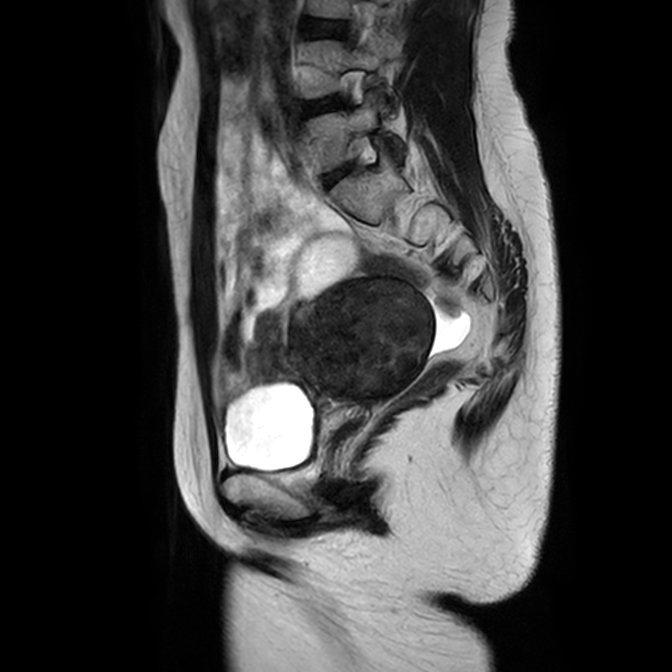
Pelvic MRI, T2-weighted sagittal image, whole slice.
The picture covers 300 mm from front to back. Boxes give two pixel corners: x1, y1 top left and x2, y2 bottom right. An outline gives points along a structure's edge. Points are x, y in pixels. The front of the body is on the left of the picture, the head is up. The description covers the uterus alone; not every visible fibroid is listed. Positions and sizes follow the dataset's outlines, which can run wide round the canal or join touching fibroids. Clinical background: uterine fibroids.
Level: through the lateral part of the uterus. A 6.0 x 5.7 cm leiomyoma is seen. It is about isointense to the myometrium on T2.
Structures:
- Uterus with any fibroids: outline 372,276 402,278 431,302 435,326 430,355 421,373 394,398 356,402 318,396 306,384 288,343 288,306 295,298 336,283
- Leiomyoma: outline 372,276 402,278 418,288 432,304 434,338 421,373 399,395 356,402 339,391 319,363 310,318 321,294 334,284